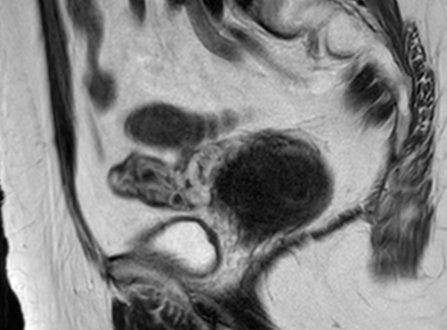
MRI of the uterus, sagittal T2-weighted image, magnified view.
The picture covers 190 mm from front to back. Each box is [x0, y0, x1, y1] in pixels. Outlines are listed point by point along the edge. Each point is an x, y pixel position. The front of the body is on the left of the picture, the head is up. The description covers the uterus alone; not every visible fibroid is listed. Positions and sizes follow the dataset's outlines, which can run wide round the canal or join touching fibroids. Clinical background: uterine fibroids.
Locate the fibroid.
Box [213, 146, 331, 235].
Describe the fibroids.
There is a 51 x 40 mm fibroid. On T2 it is hypointense relative to the myometrium.
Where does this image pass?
The plane lies through fibroid tissue at the edge of the uterus.